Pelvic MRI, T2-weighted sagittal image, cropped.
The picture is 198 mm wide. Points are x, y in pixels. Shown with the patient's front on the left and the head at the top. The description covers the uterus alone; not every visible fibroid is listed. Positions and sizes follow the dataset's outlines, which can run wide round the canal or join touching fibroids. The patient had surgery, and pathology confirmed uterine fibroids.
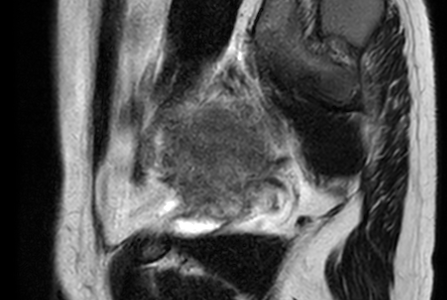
Findings: Level: through the lateral part of the uterus, away from the endometrium. There is a 5.0 x 4.4 cm leiomyoma. It is larger on neighboring slices. On T2 it is hypointense relative to the myometrium.
Impression: Uterine leiomyoma, 5.0 x 4.4 cm in this plane.